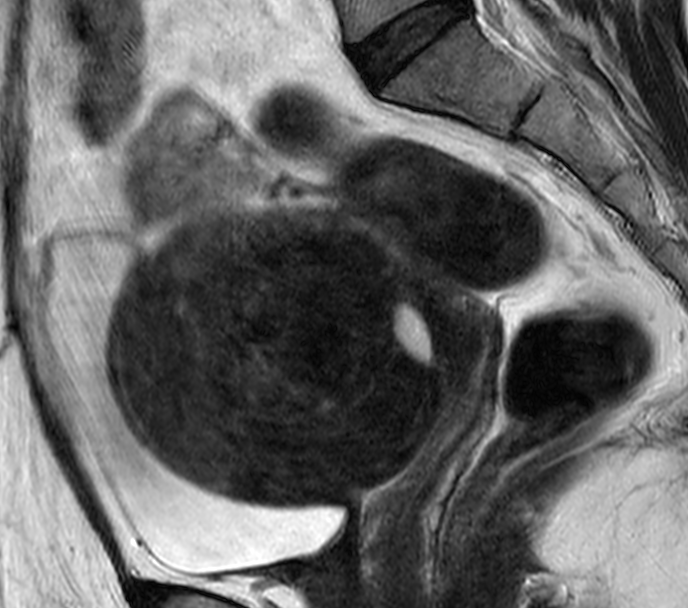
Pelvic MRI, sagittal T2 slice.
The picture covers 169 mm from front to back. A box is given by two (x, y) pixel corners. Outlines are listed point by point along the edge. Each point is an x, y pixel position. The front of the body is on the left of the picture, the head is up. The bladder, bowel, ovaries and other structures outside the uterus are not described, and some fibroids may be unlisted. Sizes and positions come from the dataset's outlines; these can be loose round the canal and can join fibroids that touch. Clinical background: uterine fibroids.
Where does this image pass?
This image runs through the lateral part of the uterus.
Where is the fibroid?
Box (120, 212)-(450, 504).
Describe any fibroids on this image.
A fibroid measures 8.3 x 7.4 cm. It is hypointense to the myometrium on T2.